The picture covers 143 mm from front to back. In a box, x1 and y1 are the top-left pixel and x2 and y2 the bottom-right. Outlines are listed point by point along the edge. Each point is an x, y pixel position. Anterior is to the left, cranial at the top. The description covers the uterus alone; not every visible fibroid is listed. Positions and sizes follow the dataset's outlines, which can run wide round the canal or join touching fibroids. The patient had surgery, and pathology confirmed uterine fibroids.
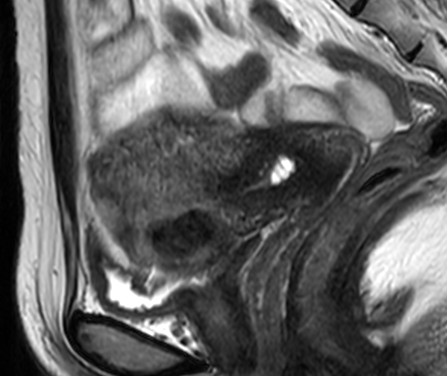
Pelvic MRI, T2-weighted sagittal image, magnified view.
The slice passes through the cervix and its canal but beside the endometrium. There is a 22 x 15 mm fibroid at (182, 237). It is T2 hypointense to the myometrium. There are nabothian cysts, up to 6 mm.